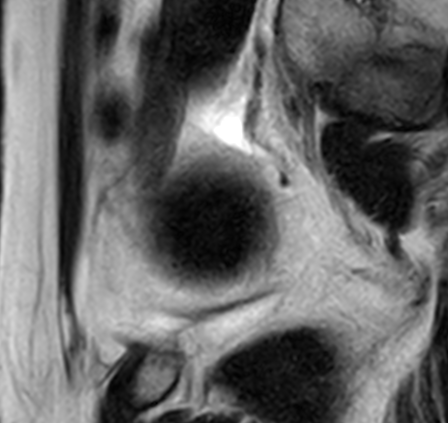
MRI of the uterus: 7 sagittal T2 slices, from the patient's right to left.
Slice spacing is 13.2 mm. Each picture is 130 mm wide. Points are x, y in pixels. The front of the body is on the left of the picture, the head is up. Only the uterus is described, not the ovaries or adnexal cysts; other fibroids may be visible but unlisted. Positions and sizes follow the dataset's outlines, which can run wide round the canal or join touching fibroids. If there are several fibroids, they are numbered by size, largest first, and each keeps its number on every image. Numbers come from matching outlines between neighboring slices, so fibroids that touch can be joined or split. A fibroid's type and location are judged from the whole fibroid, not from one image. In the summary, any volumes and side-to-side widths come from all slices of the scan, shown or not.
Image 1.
The plane lies through the right lateral part of the uterus, away from the endometrium. There is a 35 x 32 mm myoma in the right lateral body. It is T2 hypointense to the myometrium.
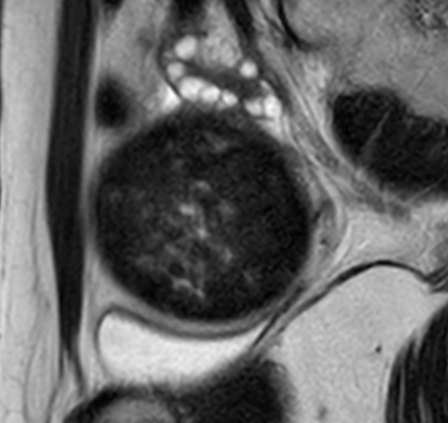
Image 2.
The slice passes through the right lateral part of the uterus, away from the endometrium. A 64 x 57 mm intramural/subserosal myoma is seen in the right lateral uterine body. It lies mostly within the myometrium and has a subserosal part.
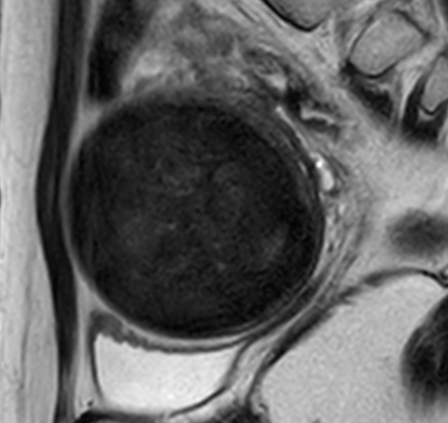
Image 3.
The plane lies through the right lateral part of the uterus, away from the endometrium. An intramural/subserosal myoma in the right lateral uterine body measures 74 x 66 mm. It bulges the serosal contour. It is T2 hypointense to the myometrium.
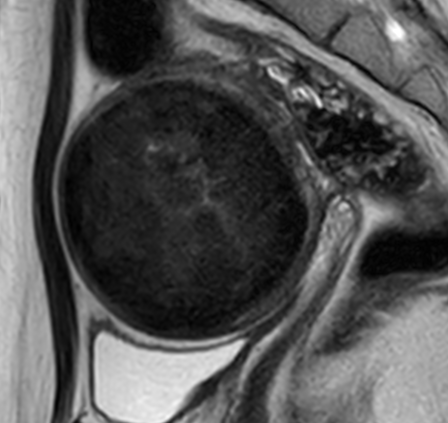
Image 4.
The slice passes through the right lateral part of the uterus. There is a 72 x 67 mm intramural/subserosal myoma in the right lateral uterine body. It is T2 hypointense to the myometrium.
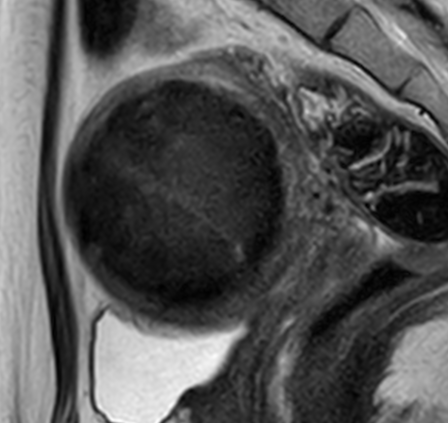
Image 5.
The slice passes through the right lateral part of the uterus, away from the endometrium. An intramural/subserosal myoma in the right lateral body measures 64 x 60 mm. It is hypointense to the myometrium on T2.
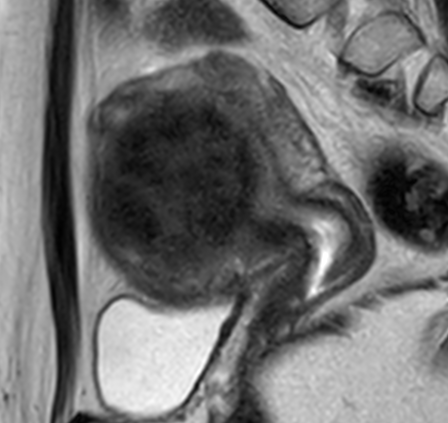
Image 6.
Level: along the endocervical canal and up the endometrial canal. Size of the uterus in this plane: 92 x 75 mm, myomas included. A 51 x 47 mm intramural/subserosal myoma is seen in the right lateral uterine body. It is T2 hypointense to the myometrium.
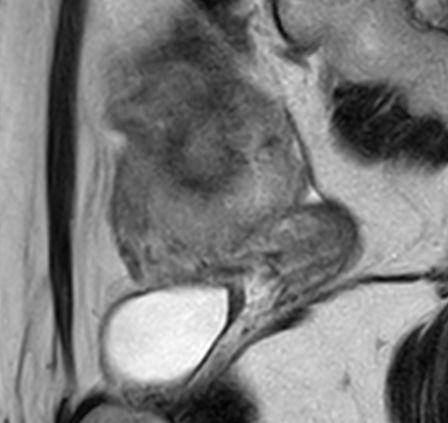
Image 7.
This image runs through the left lateral part of the uterus.
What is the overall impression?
With any fibroids the uterus measures about 92 x 75 x 92 mm (two sagittal diameters x width) and 340 mL. At least two myomas are recorded. The largest (image 4): 72 x 67 x 79 mm, intramural/subserosal, in the right lateral body, T2 hypointense to the myometrium. The myomas together take up about 207 mL. Pathology after surgery confirmed uterine fibroids.